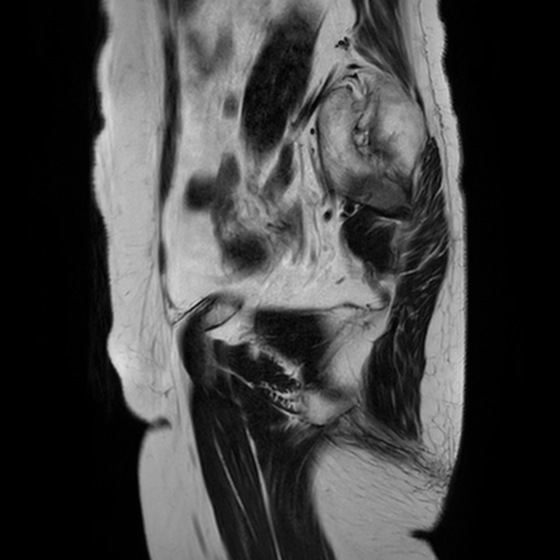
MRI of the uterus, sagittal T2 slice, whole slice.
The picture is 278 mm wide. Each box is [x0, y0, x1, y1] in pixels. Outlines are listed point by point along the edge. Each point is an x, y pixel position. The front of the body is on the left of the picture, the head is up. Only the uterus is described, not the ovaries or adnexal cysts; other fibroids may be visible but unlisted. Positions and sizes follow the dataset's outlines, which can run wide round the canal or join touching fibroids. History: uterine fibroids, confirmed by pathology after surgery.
The slice passes through fibroid tissue at the edge of the uterus. There is a 2.4 x 2.0 cm myoma. It is heterogeneous on T2, with areas of lower and higher signal.
Myoma: outline 244,234 257,234 265,238 270,244 270,258 254,272 236,273 225,261 225,246 232,238.